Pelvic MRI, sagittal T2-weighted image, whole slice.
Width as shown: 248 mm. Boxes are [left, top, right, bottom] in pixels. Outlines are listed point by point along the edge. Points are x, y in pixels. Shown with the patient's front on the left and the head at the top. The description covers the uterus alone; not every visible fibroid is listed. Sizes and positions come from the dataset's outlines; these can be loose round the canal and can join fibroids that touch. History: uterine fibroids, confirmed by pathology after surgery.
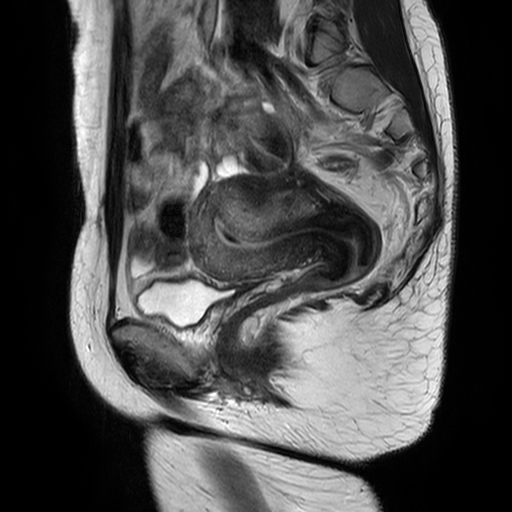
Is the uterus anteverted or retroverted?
The uterus is anteverted.
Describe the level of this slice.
The slice passes through the endometrial and endocervical canals.
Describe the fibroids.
There is a 19 x 16 mm myoma in the posterior body at (256, 190). This slice cuts it off-center. On T2 it is hypointense relative to the myometrium.
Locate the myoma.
Box [239, 175, 276, 206].